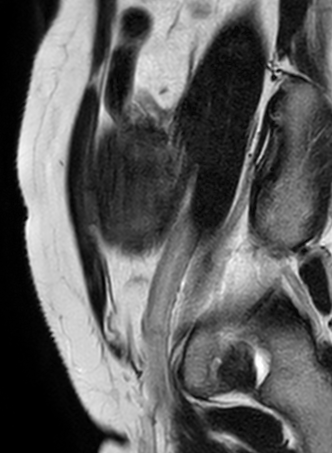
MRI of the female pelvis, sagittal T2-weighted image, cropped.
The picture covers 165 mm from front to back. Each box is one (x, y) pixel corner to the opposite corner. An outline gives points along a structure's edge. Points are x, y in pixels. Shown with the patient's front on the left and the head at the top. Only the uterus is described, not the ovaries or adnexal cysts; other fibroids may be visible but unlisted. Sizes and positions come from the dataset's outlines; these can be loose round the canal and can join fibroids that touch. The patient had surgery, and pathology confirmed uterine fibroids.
The slice passes through the lateral part of the uterus, away from the endometrium. There is a 4.7 x 3.4 cm fibroid.
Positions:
- Uterus with any fibroids: box (94, 125) to (182, 251)
- Fibroid: box (111, 145) to (176, 230)